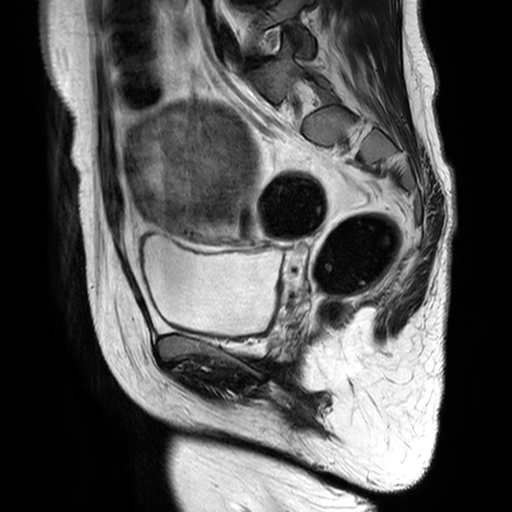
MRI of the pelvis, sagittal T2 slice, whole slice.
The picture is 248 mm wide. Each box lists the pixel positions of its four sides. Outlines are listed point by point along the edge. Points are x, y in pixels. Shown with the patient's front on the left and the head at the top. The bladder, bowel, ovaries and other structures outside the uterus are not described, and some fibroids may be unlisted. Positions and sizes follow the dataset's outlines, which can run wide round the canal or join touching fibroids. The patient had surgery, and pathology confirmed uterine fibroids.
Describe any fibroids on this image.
A 46 x 45 mm fibroid is seen. It is larger on neighboring slices.
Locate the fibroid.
Box left=136, top=110, right=230, bottom=202.
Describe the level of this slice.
This image runs through the lateral part of the uterus, away from the endometrium.